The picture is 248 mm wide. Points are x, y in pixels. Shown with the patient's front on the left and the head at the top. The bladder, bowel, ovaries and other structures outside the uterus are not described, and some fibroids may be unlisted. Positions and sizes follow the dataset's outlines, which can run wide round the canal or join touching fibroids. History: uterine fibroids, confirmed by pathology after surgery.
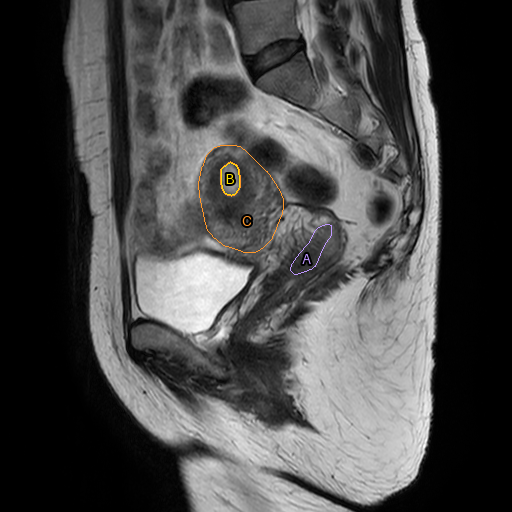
MRI of the uterus, T2-weighted sagittal section, with some structures outlined and lettered.
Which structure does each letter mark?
A: myometrium
B: endometrium
C: myometrium
Level: through the endometrial canal.